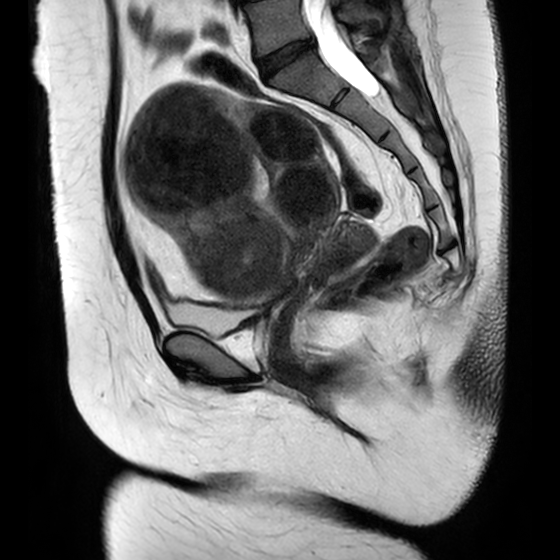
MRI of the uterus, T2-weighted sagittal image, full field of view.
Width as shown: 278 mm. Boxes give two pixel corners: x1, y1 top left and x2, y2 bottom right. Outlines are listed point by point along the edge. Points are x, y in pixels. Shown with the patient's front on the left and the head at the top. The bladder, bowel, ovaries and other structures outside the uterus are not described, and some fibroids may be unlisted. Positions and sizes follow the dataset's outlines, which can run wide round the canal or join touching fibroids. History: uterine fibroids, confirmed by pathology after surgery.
This image runs through the endometrial canal. At least four fibroids are seen. Fibroid 1: 65 x 65 mm, transmural (submucosal/subserosal), in the fundus. Fibroid 2: 46 x 39 mm, transmural (submucosal/subserosal), in the anterior body just above the isthmus. Fibroid 3: 32 x 30 mm, in the posterior uterine body. Fibroid 4: 36 x 25 mm, intramural/subserosal, in the posterior fundus. All are T2 hypointense to the myometrium. Fibroid 1 takes up nearly the full thickness of the myometrium, from endometrium to serosa.
The uterus is seen at box x1=124 y1=81 x2=340 y2=300.
The endometrial canal lies at outline 253,153 259,158 265,175 269,180 270,200 288,231 280,220 265,207 258,205 253,197 252,192 254,189 256,176 256,166.
Fibroid 1 lies at box x1=125 y1=86 x2=249 y2=212.
Fibroid 2: box x1=196 y1=216 x2=282 y2=293.
Fibroid 3 occupies box x1=276 y1=167 x2=334 y2=226.
Fibroid 4 occupies box x1=249 y1=111 x2=315 y2=160.